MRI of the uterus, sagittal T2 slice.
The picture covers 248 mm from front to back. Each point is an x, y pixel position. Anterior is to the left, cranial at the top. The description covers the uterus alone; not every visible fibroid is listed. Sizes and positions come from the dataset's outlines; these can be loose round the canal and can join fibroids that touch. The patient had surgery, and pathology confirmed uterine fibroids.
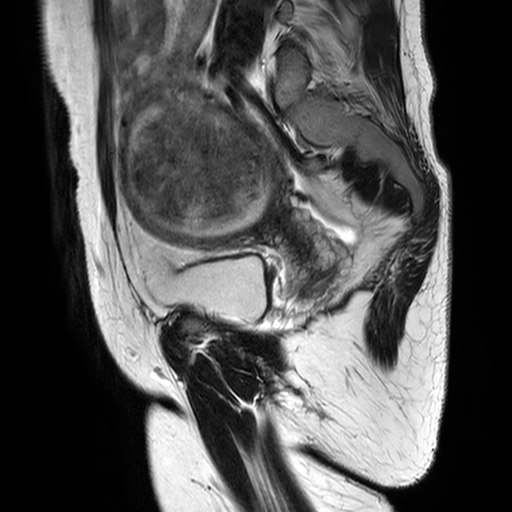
The plane lies through the myometrium, with the endometrium out of plane. There is a 78 x 64 mm fibroid. It is heterogeneous on T2, with areas of lower and higher signal.
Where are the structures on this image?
Cervical stroma: (309, 259).
The fibroid is seen at (192, 167).